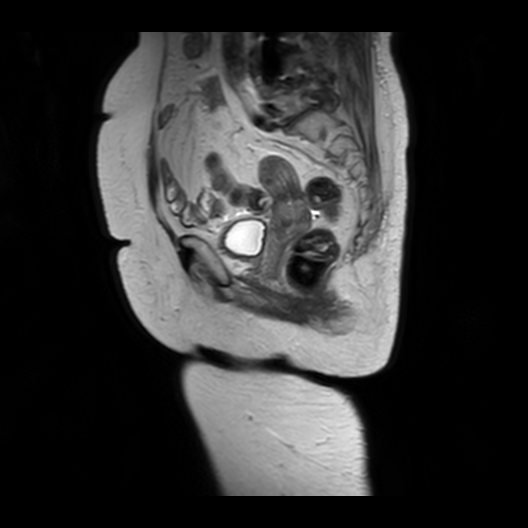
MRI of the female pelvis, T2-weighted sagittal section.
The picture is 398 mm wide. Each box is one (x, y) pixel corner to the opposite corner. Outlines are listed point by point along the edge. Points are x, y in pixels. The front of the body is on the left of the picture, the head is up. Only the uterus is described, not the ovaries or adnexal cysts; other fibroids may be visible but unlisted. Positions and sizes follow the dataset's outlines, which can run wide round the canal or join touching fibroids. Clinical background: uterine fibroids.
The slice passes through the endometrial and endocervical canals. The uterus is anteverted. In this plane the uterus measures 5.9 x 3.4 cm, leiomyomas included. A 7 x 6 mm intramural leiomyoma is seen at (267, 181).